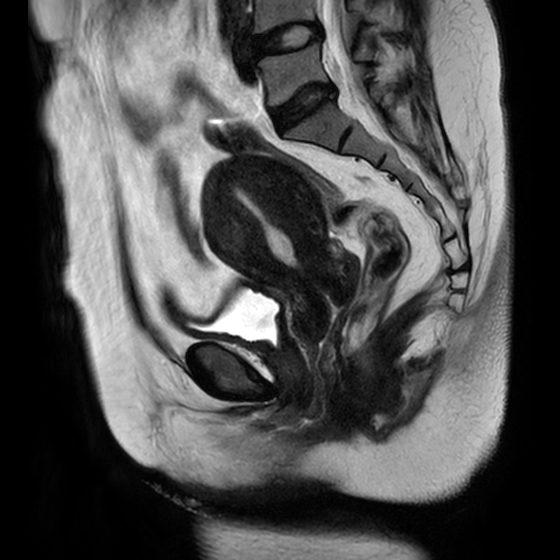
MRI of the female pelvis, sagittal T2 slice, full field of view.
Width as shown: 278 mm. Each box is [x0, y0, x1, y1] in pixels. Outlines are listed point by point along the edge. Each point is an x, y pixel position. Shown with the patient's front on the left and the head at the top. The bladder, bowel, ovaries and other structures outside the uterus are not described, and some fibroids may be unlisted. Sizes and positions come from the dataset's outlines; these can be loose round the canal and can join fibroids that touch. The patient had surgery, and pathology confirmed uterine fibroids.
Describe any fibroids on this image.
A 20 x 18 mm intramural myoma is seen in the anterior uterine body at (233, 233). It has intermediate T2 signal.
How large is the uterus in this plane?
Size of the uterus in this plane: 102 x 60 mm, myomas included.
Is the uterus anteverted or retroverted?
The uterus lies anteverted.
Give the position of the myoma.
Box [216, 215, 251, 252].